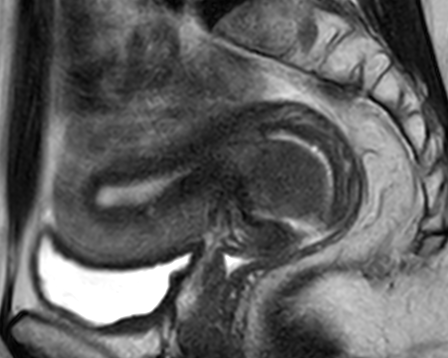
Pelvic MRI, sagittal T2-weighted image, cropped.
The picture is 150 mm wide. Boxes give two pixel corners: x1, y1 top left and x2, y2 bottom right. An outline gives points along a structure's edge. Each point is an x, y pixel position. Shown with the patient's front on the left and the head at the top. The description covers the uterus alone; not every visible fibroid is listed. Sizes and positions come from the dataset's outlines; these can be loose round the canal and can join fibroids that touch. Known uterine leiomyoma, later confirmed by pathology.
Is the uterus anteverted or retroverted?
Anteverted uterus.
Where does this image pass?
The slice passes through the endometrial and endocervical canals.
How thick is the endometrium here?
Endometrial thickness is about 6 mm here.
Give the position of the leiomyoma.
Box x1=220 y1=129 x2=328 y2=220.